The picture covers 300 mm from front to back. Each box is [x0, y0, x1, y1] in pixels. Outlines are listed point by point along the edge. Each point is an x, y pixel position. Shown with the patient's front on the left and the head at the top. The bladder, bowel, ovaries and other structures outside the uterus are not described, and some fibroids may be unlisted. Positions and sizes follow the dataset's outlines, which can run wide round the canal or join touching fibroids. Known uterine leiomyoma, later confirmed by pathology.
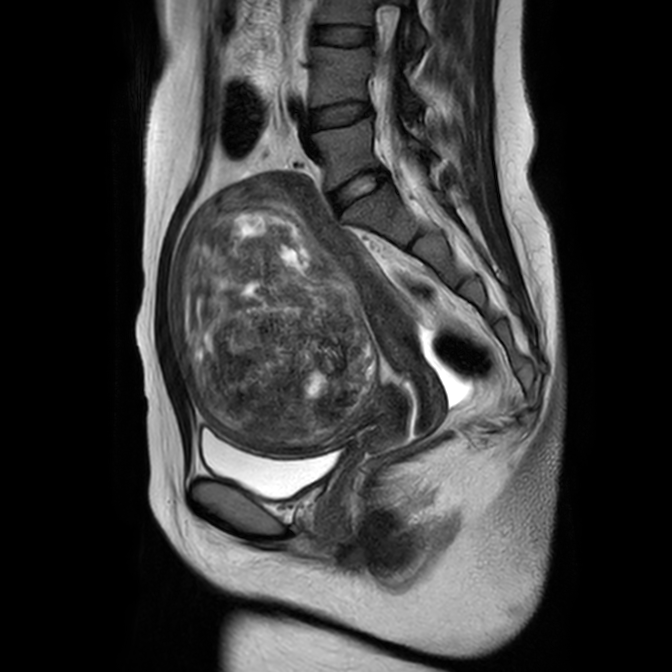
Pelvic MRI, T2-weighted sagittal section.
This image runs along the endocervical canal and up the endometrial canal. In this plane the uterus measures 145 x 113 mm, fibroids included. A transmural (submucosal/subserosal) fibroid in the anterior body measures 113 x 86 mm. It is heterogeneous on T2, with areas of lower and higher signal.